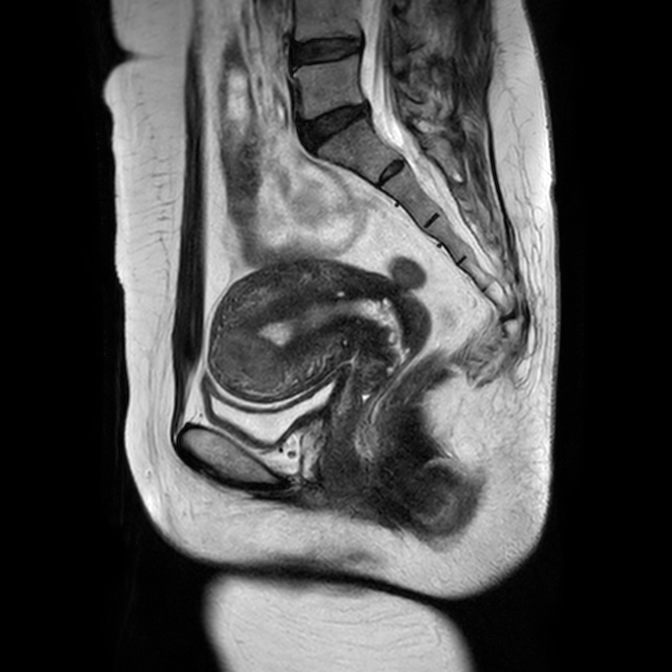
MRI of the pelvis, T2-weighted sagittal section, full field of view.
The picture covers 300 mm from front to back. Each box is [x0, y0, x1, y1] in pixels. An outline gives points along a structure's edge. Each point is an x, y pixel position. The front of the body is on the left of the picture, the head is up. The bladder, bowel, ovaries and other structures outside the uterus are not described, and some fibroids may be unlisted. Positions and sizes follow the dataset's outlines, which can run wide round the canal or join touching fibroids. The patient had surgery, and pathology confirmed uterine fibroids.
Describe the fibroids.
A leiomyoma in the anterior fundus measures 36 x 25 mm.
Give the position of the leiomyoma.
Box [214, 329, 285, 389].
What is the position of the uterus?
The uterus lies anteverted.
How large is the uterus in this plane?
Size of the uterus in this plane: 101 x 64 mm, leiomyomas included.